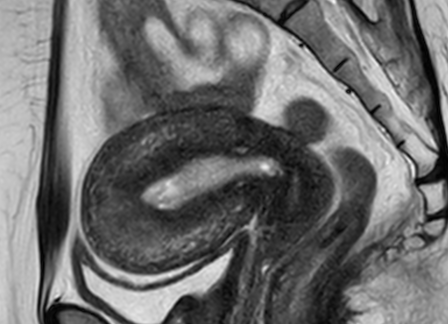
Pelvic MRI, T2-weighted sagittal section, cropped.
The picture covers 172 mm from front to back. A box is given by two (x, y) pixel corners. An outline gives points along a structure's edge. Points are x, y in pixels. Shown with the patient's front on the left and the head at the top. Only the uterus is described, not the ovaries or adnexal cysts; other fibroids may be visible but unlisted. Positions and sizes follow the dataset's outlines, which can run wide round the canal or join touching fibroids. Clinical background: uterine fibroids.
The slice passes along the endocervical canal and up the endometrial canal. The uterus lies anteverted. Size of the uterus in this plane: 100 x 63 mm, fibroids included. There is a 33 x 20 mm fibroid at the anterior fundus.
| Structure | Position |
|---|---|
| uterus | outline (210, 104) (278, 126) (323, 157) (334, 172) (334, 197) (323, 218) (281, 253) (264, 252) (252, 219) (213, 251) (164, 273) (128, 273) (99, 258) (80, 221) (82, 185) (96, 153) (115, 132) (141, 119) |
| endometrial and endocervical canal | outline (217, 155) (238, 160) (264, 156) (294, 169) (298, 185) (297, 207) (290, 192) (292, 172) (284, 168) (281, 176) (277, 171) (273, 176) (264, 172) (262, 178) (251, 174) (237, 176) (176, 209) (156, 207) (139, 197) (150, 183) (170, 176) (195, 157) |
| fibroid | outline (113, 196) (128, 198) (158, 216) (169, 231) (167, 244) (132, 254) (99, 237) (91, 225) (89, 211) |